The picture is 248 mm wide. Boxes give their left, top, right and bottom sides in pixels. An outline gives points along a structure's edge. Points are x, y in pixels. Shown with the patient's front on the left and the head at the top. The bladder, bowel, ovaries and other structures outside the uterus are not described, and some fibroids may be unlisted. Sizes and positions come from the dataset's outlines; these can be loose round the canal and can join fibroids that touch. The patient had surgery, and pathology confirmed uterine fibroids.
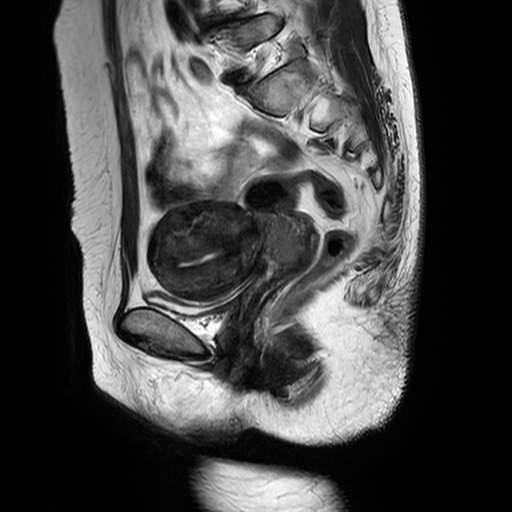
MRI of the pelvis, T2-weighted sagittal image, whole slice.
The plane lies through the uterine canal. A fibroid at (285, 245) measures 2.1 x 1.3 cm. It is larger on neighboring slices. It has intermediate T2 signal.